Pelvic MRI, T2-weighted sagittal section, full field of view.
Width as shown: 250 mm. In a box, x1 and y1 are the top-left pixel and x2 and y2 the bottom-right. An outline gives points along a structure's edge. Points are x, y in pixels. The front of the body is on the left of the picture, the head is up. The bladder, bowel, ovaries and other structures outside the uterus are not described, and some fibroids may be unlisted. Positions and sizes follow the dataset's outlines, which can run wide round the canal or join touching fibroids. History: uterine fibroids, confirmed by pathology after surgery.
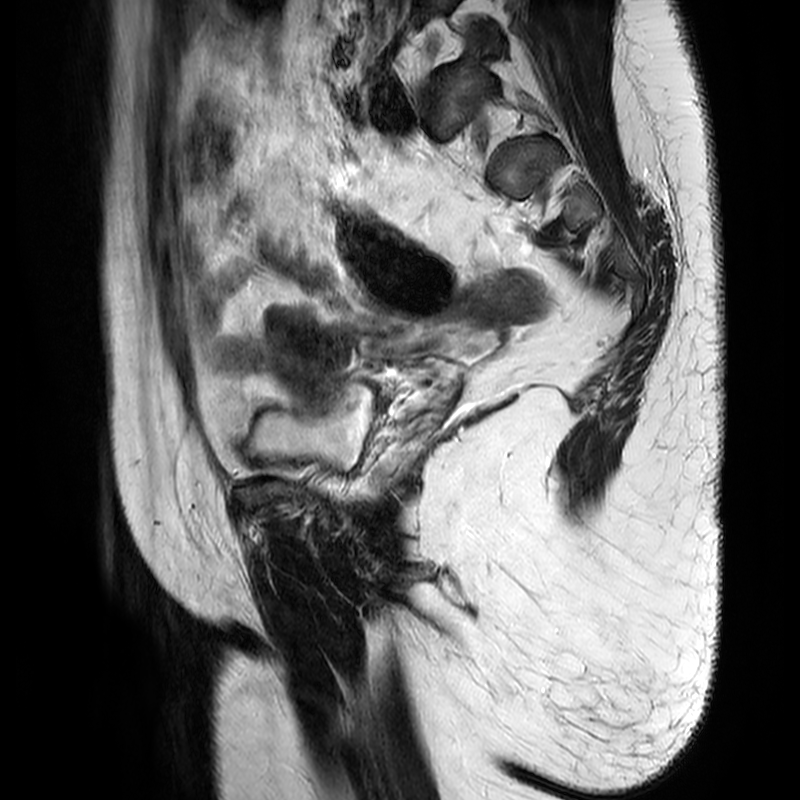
Findings: The plane lies through a fibroid, away from the endometrium. A fibroid measures 3.3 x 2.4 cm. It is larger on neighboring slices.
Impression: Uterine fibroid, 3.3 x 2.4 cm in this plane.